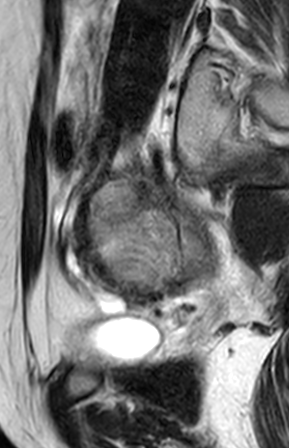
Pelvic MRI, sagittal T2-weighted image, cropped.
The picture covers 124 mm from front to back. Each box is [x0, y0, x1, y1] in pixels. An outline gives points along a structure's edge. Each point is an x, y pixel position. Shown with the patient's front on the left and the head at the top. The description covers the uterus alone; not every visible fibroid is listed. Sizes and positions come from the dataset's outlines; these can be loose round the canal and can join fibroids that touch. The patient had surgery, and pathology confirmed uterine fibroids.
The slice passes through the lateral part of the uterus. A 57 x 42 mm myoma is seen. It has intermediate T2 signal.